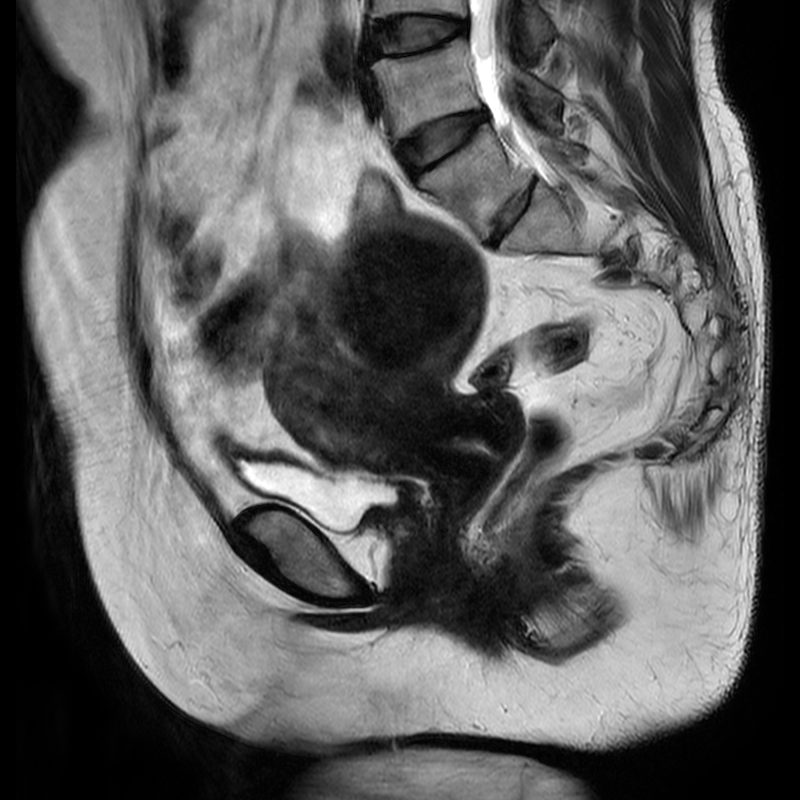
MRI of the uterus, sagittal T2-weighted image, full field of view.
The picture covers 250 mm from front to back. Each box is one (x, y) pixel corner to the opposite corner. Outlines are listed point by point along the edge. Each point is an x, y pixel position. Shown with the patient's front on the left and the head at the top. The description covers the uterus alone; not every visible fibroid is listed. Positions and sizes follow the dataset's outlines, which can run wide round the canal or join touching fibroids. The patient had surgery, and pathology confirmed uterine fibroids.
The plane lies through the cervix and its canal but beside the endometrium. A 45 x 44 mm intramural myoma is seen. It reaches the serosa. On T2 it is hypointense relative to the myometrium.